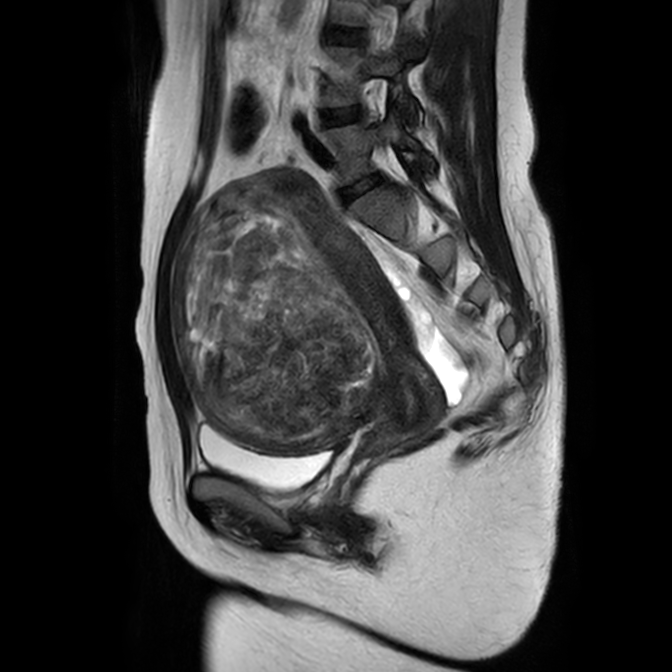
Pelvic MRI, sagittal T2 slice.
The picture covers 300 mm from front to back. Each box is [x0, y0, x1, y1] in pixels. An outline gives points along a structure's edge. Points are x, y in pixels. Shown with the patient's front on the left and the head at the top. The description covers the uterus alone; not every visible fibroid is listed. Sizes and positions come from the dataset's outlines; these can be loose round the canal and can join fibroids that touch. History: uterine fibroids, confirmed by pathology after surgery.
The plane lies through the endocervical canal, with the endometrium out of plane. A fibroid measures 11.0 x 8.6 cm. It is heterogeneous on T2, with areas of lower and higher signal.
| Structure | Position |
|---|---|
| uterus with any fibroids | outline 281,167 301,170 320,186 396,295 415,349 437,374 445,395 445,405 427,428 389,436 377,421 321,449 284,453 232,437 204,417 187,382 175,334 177,248 212,193 234,180 |
| endocervical canal | box [404, 383, 414, 418] |
| fibroid | outline 254,208 295,216 313,253 364,320 381,363 380,393 371,406 335,415 312,435 272,437 235,425 211,408 190,361 185,287 192,253 213,218 |